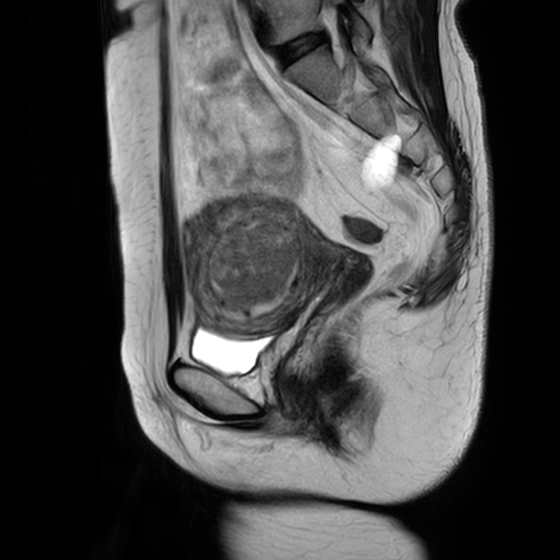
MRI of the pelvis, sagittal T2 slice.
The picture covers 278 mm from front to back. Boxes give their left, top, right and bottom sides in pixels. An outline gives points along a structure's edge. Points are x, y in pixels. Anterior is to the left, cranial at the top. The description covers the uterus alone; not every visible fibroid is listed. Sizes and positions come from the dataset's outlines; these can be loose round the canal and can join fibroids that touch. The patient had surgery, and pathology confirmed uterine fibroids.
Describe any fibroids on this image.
A 5.5 x 4.4 cm myoma is seen.
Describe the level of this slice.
The slice passes through the lateral part of the uterus, away from the endometrium.
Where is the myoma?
Box left=209, top=209, right=297, bottom=317.